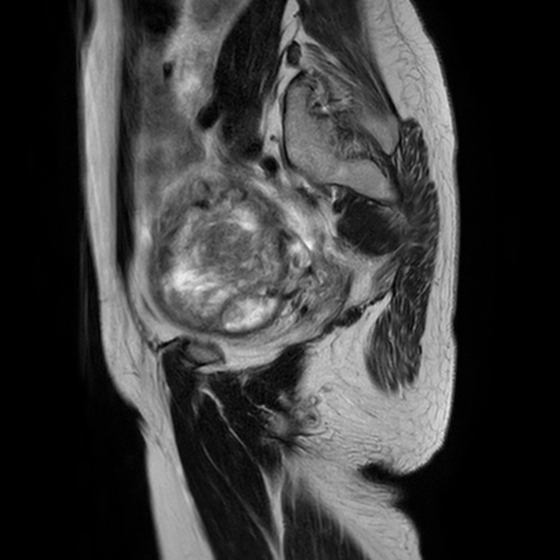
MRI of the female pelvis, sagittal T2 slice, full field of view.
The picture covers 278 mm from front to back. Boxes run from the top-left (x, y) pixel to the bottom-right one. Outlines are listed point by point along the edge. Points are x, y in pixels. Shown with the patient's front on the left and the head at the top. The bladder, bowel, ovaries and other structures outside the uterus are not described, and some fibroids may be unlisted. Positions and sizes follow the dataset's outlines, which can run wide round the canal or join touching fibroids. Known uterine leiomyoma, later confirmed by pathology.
Findings: The plane lies through the lateral part of the uterus, away from the endometrium. There is a 6.6 x 6.4 cm leiomyoma. It is heterogeneous on T2, with areas of lower and higher signal.
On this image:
- Uterus: box (149, 181) to (292, 336)
- Leiomyoma: box (163, 202) to (283, 329)
Impression: Uterine leiomyoma, 6.6 x 6.4 cm in this plane.